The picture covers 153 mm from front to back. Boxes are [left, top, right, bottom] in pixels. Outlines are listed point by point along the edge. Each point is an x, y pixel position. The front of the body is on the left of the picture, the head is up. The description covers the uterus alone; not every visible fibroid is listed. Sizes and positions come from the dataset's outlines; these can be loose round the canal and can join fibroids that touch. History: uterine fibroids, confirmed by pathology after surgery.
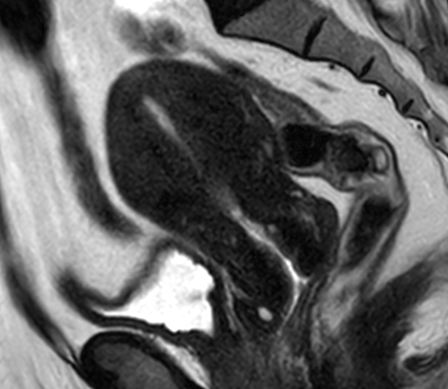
MRI of the uterus, T2-weighted sagittal image, magnified view.
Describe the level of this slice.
Level: through the endometrial and endocervical canals.
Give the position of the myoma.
Box [132, 153, 166, 201].
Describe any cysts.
There are nabothian cysts, up to 6 mm.
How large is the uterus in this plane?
Size of the uterus in this plane: 101 x 58 mm, myomas included.